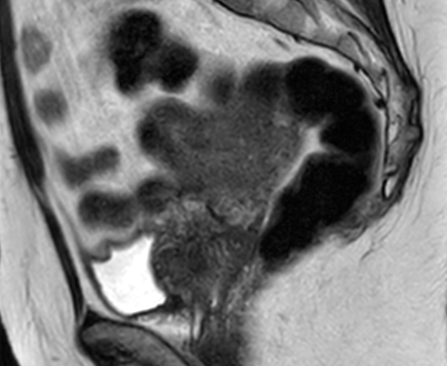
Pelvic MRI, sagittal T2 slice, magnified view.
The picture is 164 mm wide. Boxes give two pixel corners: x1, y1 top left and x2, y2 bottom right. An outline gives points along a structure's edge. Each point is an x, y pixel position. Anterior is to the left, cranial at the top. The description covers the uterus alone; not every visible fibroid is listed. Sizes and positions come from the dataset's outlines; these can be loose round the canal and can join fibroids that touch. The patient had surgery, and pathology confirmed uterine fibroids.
This image runs through the lateral part of the uterus.
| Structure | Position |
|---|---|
| uterus (part 1) | box x1=153 y1=90 x2=299 y2=201 |
| uterus (part 2) | box x1=160 y1=224 x2=263 y2=294 |